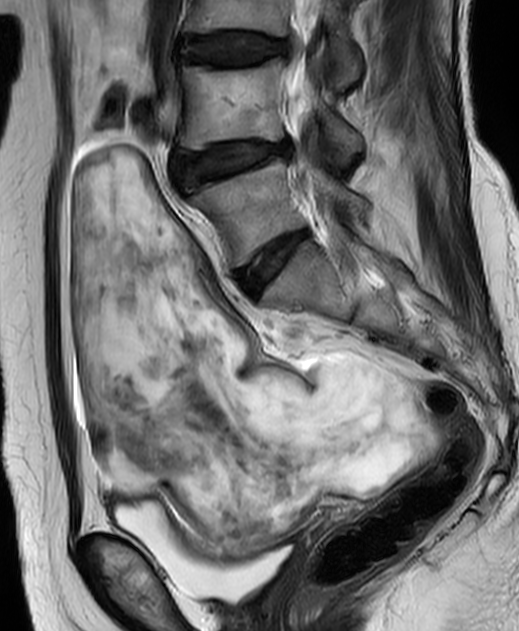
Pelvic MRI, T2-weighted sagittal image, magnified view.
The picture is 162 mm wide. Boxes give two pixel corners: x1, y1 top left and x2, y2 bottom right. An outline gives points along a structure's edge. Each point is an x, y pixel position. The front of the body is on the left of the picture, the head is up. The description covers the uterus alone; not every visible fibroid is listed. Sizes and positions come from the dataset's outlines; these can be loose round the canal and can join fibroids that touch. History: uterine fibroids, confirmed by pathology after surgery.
Findings: The plane lies through fibroid tissue at the edge of the uterus. A 14.4 x 8.6 cm fibroid is seen. It is heterogeneous on T2, with areas of lower and higher signal.
Structures:
- Fibroid: box x1=71 y1=144 x2=434 y2=553
Impression: Uterine fibroid, 14.4 x 8.6 cm in this plane.